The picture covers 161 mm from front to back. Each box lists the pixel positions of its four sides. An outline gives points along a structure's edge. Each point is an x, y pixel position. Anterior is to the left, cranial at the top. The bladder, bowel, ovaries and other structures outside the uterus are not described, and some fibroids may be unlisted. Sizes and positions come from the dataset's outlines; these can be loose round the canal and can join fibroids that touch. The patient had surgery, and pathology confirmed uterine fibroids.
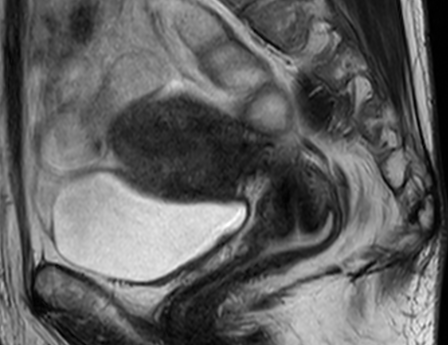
MRI of the pelvis, T2-weighted sagittal section.
The plane lies through the endocervical canal, with the endometrium out of plane.
Uterus with any fibroids: outline (172, 93) (192, 94) (258, 134) (289, 143) (312, 161) (325, 180) (324, 223) (300, 239) (269, 237) (259, 220) (269, 184) (263, 179) (238, 194) (183, 195) (160, 194) (137, 182) (114, 153) (110, 128) (122, 110).
The endocervical canal is seen at outline (296, 196) (300, 224) (306, 233) (306, 235) (300, 239) (292, 237) (292, 231) (296, 224) (293, 215).